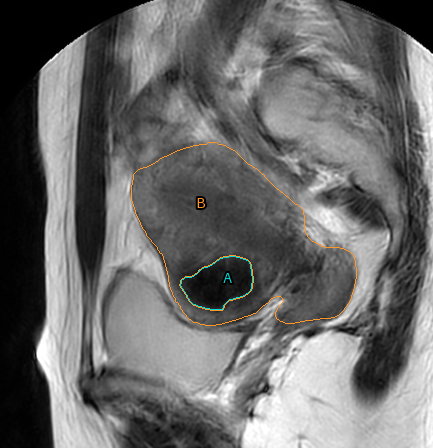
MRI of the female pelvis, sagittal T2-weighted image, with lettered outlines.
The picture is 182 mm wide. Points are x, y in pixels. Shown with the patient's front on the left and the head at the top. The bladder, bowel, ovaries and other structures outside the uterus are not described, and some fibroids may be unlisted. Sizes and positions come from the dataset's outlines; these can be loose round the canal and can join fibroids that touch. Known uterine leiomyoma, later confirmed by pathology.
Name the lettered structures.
A: myoma
B: myometrium
The plane lies through the lateral part of the uterus, away from the endometrium. A 31 x 21 mm myoma is seen. It is hypointense to the myometrium on T2.